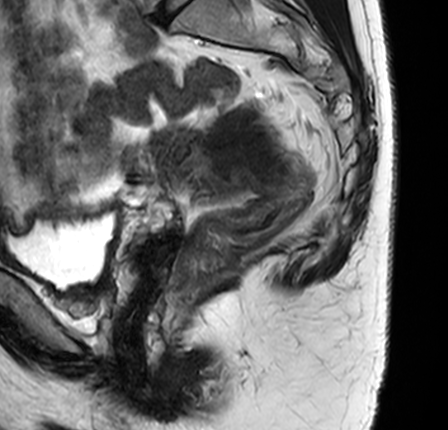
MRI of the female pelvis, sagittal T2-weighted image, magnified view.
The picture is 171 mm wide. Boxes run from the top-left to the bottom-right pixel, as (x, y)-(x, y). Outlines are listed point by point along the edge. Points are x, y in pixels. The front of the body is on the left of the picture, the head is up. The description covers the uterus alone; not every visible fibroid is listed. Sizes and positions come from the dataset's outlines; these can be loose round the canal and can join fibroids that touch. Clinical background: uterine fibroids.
This image runs through the lateral part of the uterus, away from the endometrium. There is a 29 x 26 mm leiomyoma at (244, 142). It is larger on neighboring slices. It is about isointense to the myometrium on T2.